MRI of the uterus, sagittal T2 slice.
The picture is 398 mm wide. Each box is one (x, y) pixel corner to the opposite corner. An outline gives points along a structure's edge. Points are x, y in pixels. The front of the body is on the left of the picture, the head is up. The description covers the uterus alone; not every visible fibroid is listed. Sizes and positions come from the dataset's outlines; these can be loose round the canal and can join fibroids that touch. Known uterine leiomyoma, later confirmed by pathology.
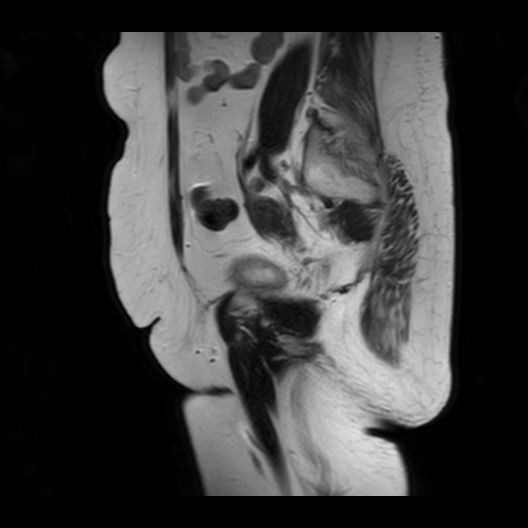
This image runs through the lateral part of the uterus, away from the endometrium.
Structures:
- Uterus: outline 256,198 268,198 285,208 291,219 292,238 272,237 261,233 253,226 249,219 246,202